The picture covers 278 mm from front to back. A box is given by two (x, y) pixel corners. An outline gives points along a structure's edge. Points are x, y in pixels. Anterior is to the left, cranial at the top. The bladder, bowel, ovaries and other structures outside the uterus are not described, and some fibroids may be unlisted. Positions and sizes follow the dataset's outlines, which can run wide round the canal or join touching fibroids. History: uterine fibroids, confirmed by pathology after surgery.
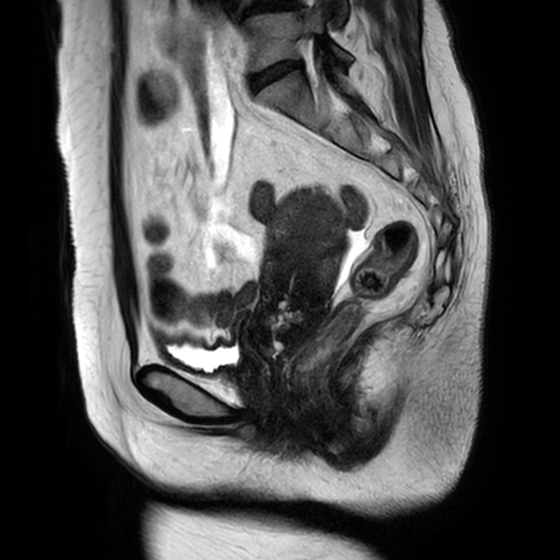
MRI of the female pelvis, sagittal T2-weighted image, full field of view.
The plane lies through the endometrial and endocervical canals. An 8 x 7 mm intramural fibroid is seen in the anterior body at (277, 251). It lies 10 mm from the endometrium.